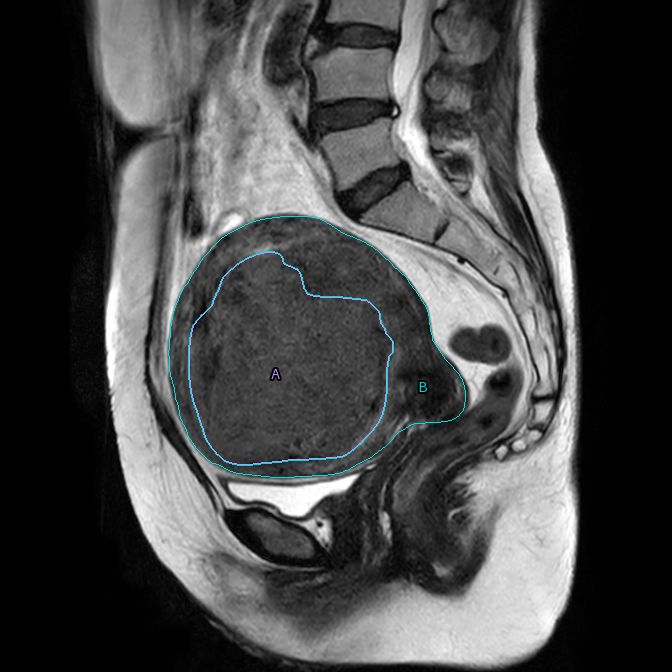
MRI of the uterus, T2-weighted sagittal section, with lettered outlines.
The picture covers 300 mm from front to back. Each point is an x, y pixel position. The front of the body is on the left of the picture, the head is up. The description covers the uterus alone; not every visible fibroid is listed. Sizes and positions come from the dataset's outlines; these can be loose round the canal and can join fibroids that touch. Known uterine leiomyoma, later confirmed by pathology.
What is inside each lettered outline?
A: fibroid
B: myometrium
Level: through the lateral part of the uterus, away from the endometrium. A 9.8 x 9.4 cm fibroid is seen. It is T2 isointense to the myometrium.